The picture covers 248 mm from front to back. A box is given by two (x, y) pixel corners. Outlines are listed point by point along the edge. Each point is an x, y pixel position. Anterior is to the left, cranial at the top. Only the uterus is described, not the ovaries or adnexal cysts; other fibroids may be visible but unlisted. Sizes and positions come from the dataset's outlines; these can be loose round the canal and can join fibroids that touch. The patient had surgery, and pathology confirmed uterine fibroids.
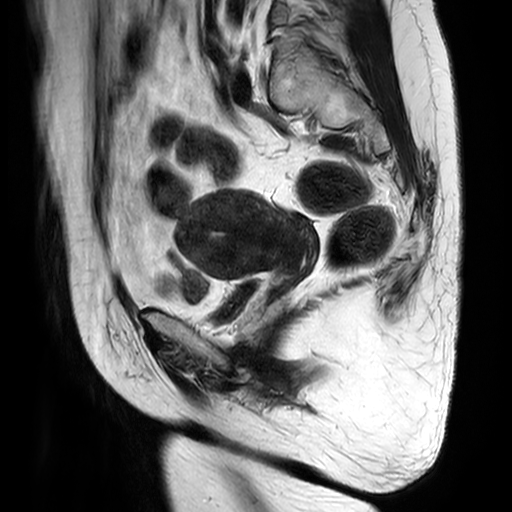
Pelvic MRI, sagittal T2-weighted image, full field of view.
Findings: The plane lies through the edge of the endometrial canal. Three leiomyomas are recorded on this image. Leiomyoma 1: 11 x 7 mm, in the anterior body, T2 hypointense to the myometrium. Leiomyoma 2: 7 x 6 mm, intramural, in the anterior isthmus. Leiomyoma 3: 4 x 3 mm, intramural, in the posterior body.
Structures:
- Whole uterus: box (173, 188)-(305, 281)
- Endometrial canal: box (210, 231)-(225, 238)
- Leiomyoma 1: box (214, 250)-(234, 265)
- Leiomyoma 2: box (255, 254)-(266, 266)
- Leiomyoma 3: box (236, 206)-(241, 212)
Impression: Multiple uterine leiomyomas, the largest 11 x 7 mm in this plane.